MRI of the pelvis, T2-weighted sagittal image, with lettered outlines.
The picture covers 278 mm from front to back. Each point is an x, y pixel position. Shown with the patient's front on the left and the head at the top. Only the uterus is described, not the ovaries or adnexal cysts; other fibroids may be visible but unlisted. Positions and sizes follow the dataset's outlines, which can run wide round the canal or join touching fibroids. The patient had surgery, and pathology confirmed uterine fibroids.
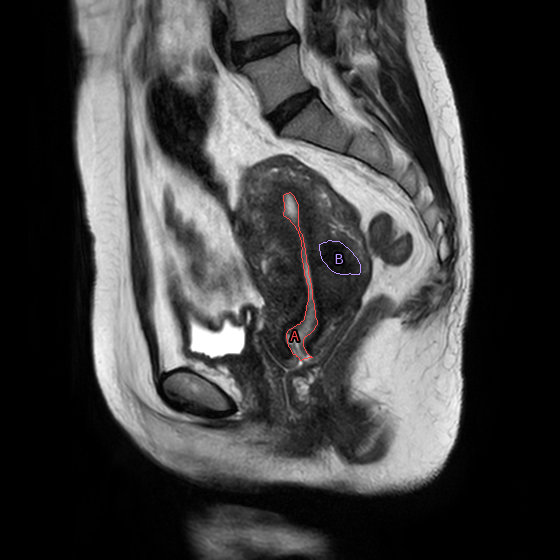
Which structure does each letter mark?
A: endometrial and endocervical canal
B: fibroid 1
The slice passes along the endocervical canal and up the endometrial canal. Three fibroids are recorded on this image. Fibroid 1 at (339, 259): 25 x 15 mm, low in the posterior body, near the isthmus, T2 hypointense to the myometrium. Fibroid 2 at (246, 229): 10 x 8 mm, high in the anterior body, near the fundus, T2 hypointense to the myometrium. Fibroid 3 at (285, 270): 9 x 6 mm, in the anterior body just above the isthmus.